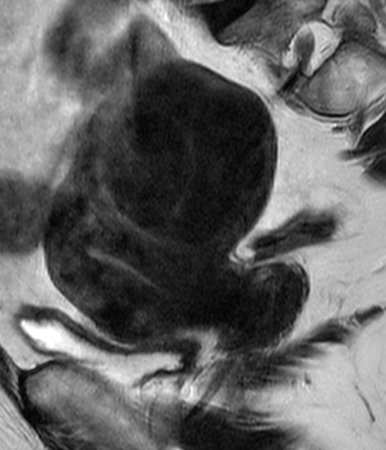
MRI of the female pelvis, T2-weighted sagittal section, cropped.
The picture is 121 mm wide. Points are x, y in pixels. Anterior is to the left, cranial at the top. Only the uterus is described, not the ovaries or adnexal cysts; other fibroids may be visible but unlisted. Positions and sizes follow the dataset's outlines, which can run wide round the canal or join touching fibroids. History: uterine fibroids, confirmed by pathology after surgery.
The slice passes through the body of the uterus and its endometrium. At least two leiomyomas are seen. Leiomyoma 1 at (181, 151): 6.0 x 5.8 cm, intramural/subserosal, in the posterior body, heterogeneous T2 signal. Leiomyoma 2 at (127, 322): 2.3 x 1.5 cm, intramural/subserosal, low in the anterior body, near the isthmus, heterogeneous T2 signal. Leiomyoma 1 bulges the serosal contour. The endometrium is about 3 mm thick on this image.